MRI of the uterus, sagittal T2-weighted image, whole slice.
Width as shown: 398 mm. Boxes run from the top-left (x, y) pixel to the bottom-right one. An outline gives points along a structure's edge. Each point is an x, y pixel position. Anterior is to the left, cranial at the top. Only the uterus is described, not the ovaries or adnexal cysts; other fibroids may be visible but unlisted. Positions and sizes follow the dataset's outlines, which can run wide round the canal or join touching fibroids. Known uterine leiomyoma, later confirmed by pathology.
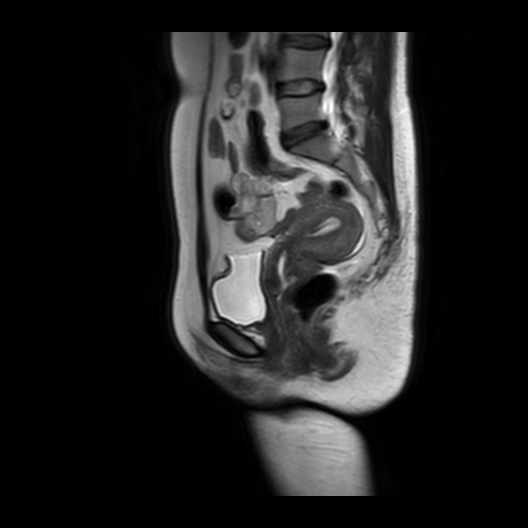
The slice passes through the endometrial and endocervical canals. The uterus lies retroverted. Endometrial thickness is about 8 mm here.
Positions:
- Uterus: outline 330,198 351,204 361,214 362,232 353,250 337,260 306,261 300,266 300,273 287,283 281,294 271,297 264,293 261,270 270,245 302,206
- Endometrium: outline 329,218 335,218 339,220 340,221 340,226 336,229 330,230 322,234 316,234 315,235 307,234 324,223
- Endocervical canal: outline 282,251 286,252 286,259 283,271 283,276 287,282 287,286 285,288 283,288 283,284 277,269 277,264